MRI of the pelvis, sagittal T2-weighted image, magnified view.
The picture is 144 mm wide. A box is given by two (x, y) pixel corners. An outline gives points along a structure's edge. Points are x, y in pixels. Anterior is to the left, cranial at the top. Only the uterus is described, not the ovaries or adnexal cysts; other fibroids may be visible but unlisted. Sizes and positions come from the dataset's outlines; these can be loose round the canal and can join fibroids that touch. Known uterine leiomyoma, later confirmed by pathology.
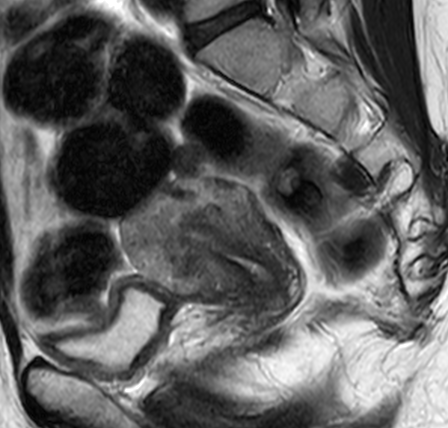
Level: through the myometrium, at the margin of the endometrial canal. A subserosal leiomyoma off the fundus at (190, 162) measures 1.3 x 1.2 cm. It is hypointense to the myometrium on T2.